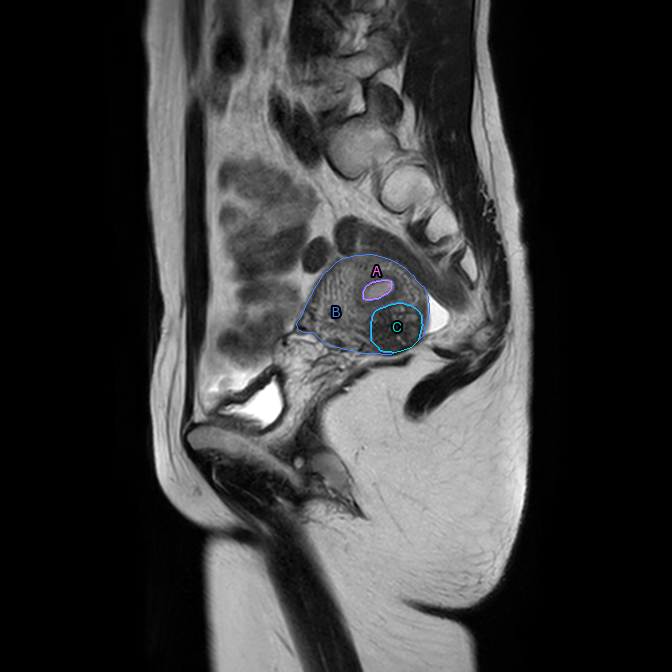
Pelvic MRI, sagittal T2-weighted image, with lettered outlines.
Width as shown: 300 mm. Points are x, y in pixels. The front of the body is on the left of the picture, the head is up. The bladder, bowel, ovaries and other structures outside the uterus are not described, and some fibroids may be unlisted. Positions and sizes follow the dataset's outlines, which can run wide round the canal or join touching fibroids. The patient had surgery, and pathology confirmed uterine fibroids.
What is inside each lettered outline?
A: endometrium
B: myometrium
C: fibroid
Level: through the endometrial canal. There is a 2.5 x 2.2 cm intramural/subserosal fibroid high in the posterior body, near the fundus at (397, 327). It lies 5 mm from the endometrium. On T2 it is hypointense relative to the myometrium.